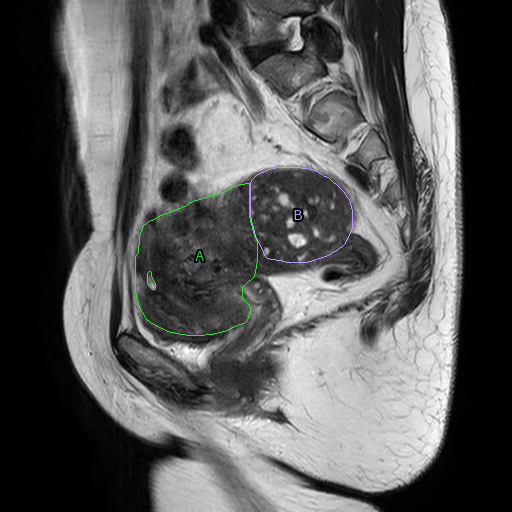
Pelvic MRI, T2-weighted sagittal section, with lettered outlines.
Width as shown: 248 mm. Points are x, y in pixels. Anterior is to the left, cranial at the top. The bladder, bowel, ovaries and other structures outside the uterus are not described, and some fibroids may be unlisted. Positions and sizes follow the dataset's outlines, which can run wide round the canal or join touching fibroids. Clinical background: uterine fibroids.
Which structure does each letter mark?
A: myometrium
B: fibroid
The plane lies through the edge of the endometrial canal. There is a 55 x 49 mm subserosal fibroid. More than half of it projects beyond the myometrium. It is heterogeneous on T2, with areas of lower and higher signal.